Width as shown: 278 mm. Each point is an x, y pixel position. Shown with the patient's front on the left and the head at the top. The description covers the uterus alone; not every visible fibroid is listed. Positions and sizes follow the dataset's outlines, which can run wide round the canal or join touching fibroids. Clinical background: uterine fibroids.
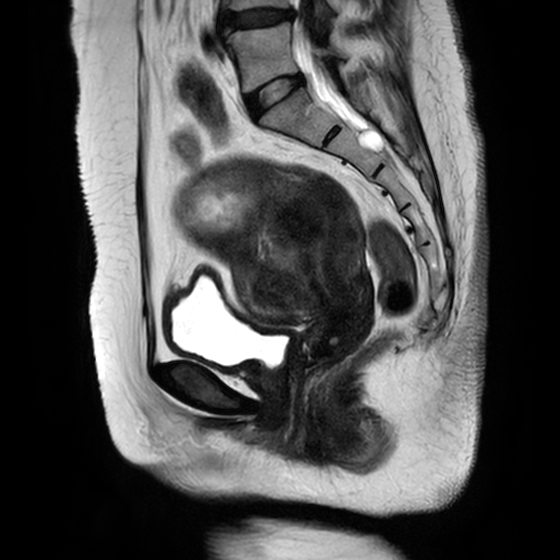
MRI of the uterus, sagittal T2-weighted image, whole slice.
Findings: The slice passes through the endometrial canal. Five fibroids are recorded on this image. Fibroid 1: 4.7 x 3.4 cm, intramural, reaching the serosa, heterogeneous T2 signal. Fibroid 2: 3.0 x 2.8 cm, at the anterior fundus. Fibroid 3: 3.8 x 2.2 cm, in the anterior body. Fibroid 4: 9 x 8 mm, intramural, in the posterior fundus. Fibroid 5: 9 x 6 mm, intramural/subserosal, in the posterior isthmus. A 5 mm nabothian cyst is seen.
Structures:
- Myometrium: (345, 312)
- Endometrial canal: (320, 251)
- Fibroid 1: (217, 209)
- Fibroid 2: (297, 223)
- Fibroid 3: (271, 287)
- Fibroid 4: (350, 234)
- Fibroid 5: (361, 280)
- Nabothian cyst: (333, 341)
Impression: Uterine fibroids; the largest on this image measures 4.7 x 3.4 cm.